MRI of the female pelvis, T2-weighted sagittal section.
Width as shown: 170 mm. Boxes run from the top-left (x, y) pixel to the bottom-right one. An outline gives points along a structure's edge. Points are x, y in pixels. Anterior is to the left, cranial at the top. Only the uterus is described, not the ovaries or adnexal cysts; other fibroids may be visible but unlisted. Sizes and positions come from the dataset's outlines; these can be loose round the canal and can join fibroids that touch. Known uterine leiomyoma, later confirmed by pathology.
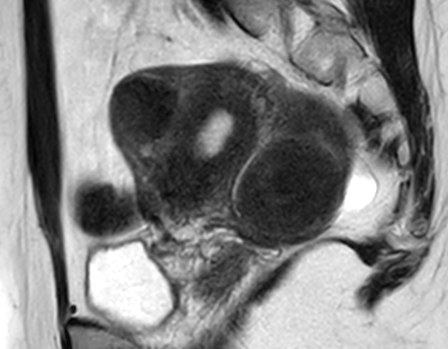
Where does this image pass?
The slice passes through the body of the uterus and its endometrium.
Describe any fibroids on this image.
This slice shows at least three fibroids. Fibroid 1 at (288, 183): 42 x 36 mm, in the posterior body, T2 hypointense to the myometrium. Fibroid 2 at (145, 106): 26 x 25 mm, intramural, in the anterior body, T2 hypointense to the myometrium. Fibroid 3 at (339, 135): 10 x 6 mm, intramural. This slice cuts fibroid 1 off-center.
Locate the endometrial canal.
Box (196, 109) to (232, 158).